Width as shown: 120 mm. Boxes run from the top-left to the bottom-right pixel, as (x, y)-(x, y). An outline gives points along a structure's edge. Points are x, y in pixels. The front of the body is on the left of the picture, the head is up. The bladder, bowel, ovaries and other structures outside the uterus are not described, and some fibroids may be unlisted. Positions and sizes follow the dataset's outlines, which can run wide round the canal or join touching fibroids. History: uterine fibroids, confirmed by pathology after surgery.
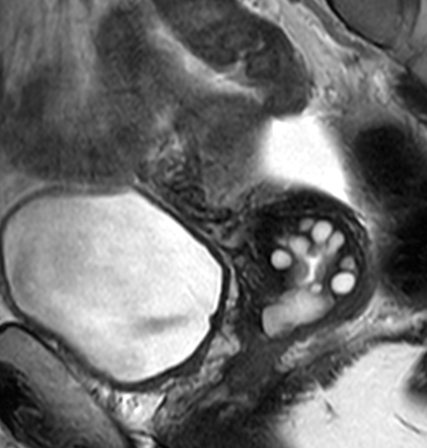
Pelvic MRI, T2-weighted sagittal image, magnified view.
The slice passes through the endocervical canal, with the endometrium out of plane. At least nine nabothian cysts are seen, the largest 1.8 cm.
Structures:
- Uterus: outline (198, 93) (248, 99) (259, 112) (264, 162) (355, 221) (367, 245) (369, 288) (353, 312) (281, 340) (241, 335) (238, 274) (224, 240) (140, 171) (154, 130)
- Endocervical canal: outline (324, 240) (328, 241) (328, 247) (335, 250) (335, 264) (328, 273) (326, 309) (322, 309) (322, 302) (317, 295) (304, 288) (291, 288) (285, 291) (295, 281) (298, 273) (298, 259) (291, 250) (304, 255) (310, 243)
- Canal at the isthmus: outline (291, 236) (297, 236) (293, 236) (288, 240) (288, 245) (290, 247) (279, 240) (279, 238) (290, 238)
- Nabothian cyst 1: outline (291, 290) (304, 290) (317, 297) (321, 310) (295, 324) (283, 322) (274, 335) (269, 335) (264, 326) (264, 309) (278, 304) (281, 295)
- Nabothian cyst 2: box (332, 272)-(354, 294)
- Nabothian cyst 3: box (289, 236)-(309, 254)
- Nabothian cyst 4: box (313, 222)-(331, 240)
- Nabothian cyst 5: box (272, 251)-(288, 268)
- Nabothian cyst 6: box (329, 233)-(342, 249)
- Nabothian cyst 7: box (339, 255)-(354, 268)
- Nabothian cyst 8: box (301, 219)-(311, 228)
- Nabothian cyst 9: box (312, 284)-(321, 292)